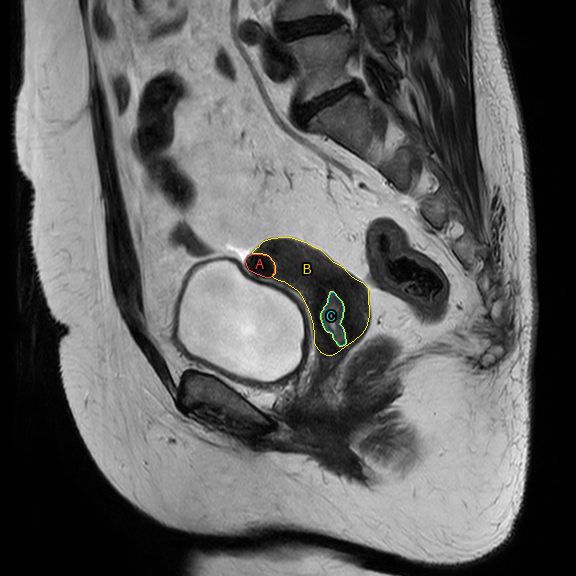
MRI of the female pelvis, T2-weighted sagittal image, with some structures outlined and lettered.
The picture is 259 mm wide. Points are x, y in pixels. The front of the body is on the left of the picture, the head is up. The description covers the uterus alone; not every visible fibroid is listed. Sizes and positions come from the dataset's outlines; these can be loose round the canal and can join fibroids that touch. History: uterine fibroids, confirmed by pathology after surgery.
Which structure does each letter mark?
A: leiomyoma
B: myometrium and cervical stroma
C: endocervical canal
Level: through the cervix and its canal but beside the endometrium. An intramural/subserosal leiomyoma at (260, 264) measures 15 x 10 mm. It bulges the serosal contour. It is hypointense to the myometrium on T2.